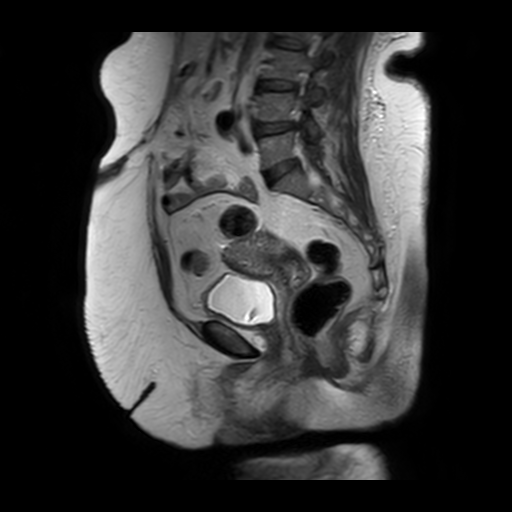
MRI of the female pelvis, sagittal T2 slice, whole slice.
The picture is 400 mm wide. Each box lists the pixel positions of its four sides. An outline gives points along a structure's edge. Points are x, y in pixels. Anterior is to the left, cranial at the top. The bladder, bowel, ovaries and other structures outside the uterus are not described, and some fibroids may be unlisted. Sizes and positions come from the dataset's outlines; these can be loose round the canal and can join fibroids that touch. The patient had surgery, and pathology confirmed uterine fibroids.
Level: through the endocervical canal, with the endometrium out of plane. A 2 mm nabothian cyst is seen.
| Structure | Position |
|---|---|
| whole uterus | outline (261, 232) (269, 232) (284, 241) (308, 267) (308, 279) (294, 291) (281, 292) (268, 276) (236, 272) (223, 263) (222, 255) (227, 246) |
| endocervical canal | outline (292, 260) (296, 263) (296, 270) (302, 271) (301, 275) (296, 276) (294, 274) (292, 275) (294, 281) (299, 280) (296, 284) (292, 286) (295, 290) (291, 288) (290, 286) (290, 276) (287, 275) (286, 268) (279, 264) (279, 263) (285, 263) (286, 261) |
| nabothian cyst | box left=293, top=275, right=294, bottom=277 |